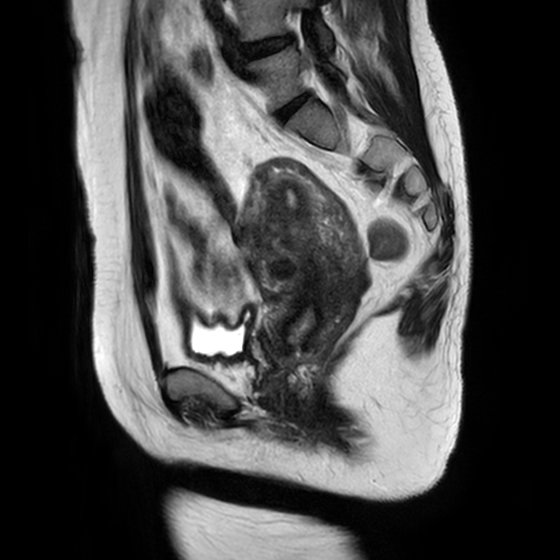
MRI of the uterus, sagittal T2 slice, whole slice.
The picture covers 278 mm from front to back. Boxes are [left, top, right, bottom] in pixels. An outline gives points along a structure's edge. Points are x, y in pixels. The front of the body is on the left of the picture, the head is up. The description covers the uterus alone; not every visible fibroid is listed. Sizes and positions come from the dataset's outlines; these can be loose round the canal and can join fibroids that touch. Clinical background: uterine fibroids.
The slice passes along the endocervical canal and up the endometrial canal. In this plane the uterus measures 10.1 x 6.5 cm, leiomyomas included. Three leiomyomas are recorded on this image. Leiomyoma 1: 1.5 x 1.2 cm, intramural, in the anterior body just above the isthmus, T2 hypointense to the myometrium. Leiomyoma 2: 1.4 x 1.3 cm, intramural, in the anterior body. Leiomyoma 3: 1.0 x 0.8 cm, intramural, at the fundus, T2 isointense to the myometrium.
[{"name": "whole uterus", "at": "box [234, 158, 372, 358]"}, {"name": "endocervical canal", "at": "outline 312,304 317,318 313,325 298,340 298,346 296,347 288,342 290,326 297,321 302,316 306,308"}, {"name": "endometrial canal", "at": "box [285, 189, 298, 207]"}, {"name": "leiomyoma 1", "at": "box [268, 256, 296, 281]"}, {"name": "leiomyoma 2", "at": "box [237, 223, 263, 246]"}, {"name": "leiomyoma 3", "at": "box [256, 166, 275, 181]"}]